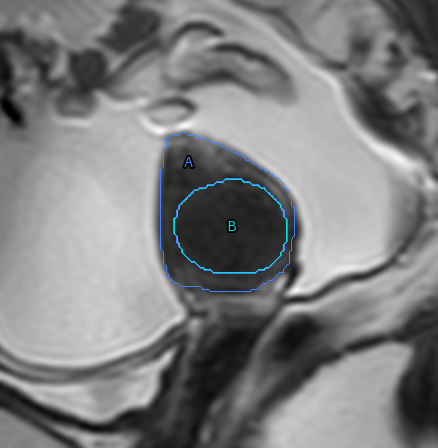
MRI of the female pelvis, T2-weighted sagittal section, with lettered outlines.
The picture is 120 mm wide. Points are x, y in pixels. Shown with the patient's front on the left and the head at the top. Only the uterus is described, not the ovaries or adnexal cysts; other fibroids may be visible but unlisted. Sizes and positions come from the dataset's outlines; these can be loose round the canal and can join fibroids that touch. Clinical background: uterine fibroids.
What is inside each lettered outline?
A: myometrium
B: leiomyoma
The plane lies through the lateral part of the uterus, away from the endometrium. There is a 32 x 27 mm intramural leiomyoma. It is hypointense to the myometrium on T2.